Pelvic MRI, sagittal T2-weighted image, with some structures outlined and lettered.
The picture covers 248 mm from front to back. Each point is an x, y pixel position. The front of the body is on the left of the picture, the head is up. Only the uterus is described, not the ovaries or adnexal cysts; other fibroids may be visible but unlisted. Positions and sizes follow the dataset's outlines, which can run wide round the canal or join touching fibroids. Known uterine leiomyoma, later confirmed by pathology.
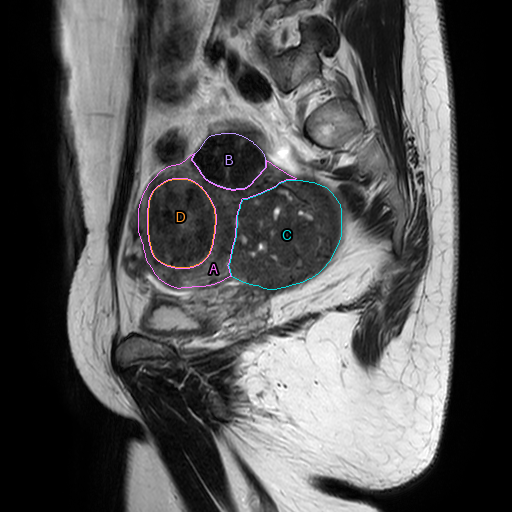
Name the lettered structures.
A: myometrium
B: fibroid 3
C: fibroid 1
D: fibroid 2
Level: through the lateral part of the uterus, away from the endometrium. This slice shows at least three fibroids. Fibroid 1 at (287, 235): 6.3 x 5.1 cm, subserosal, T2 isointense to the myometrium. Fibroid 2 at (181, 217): 4.4 x 3.5 cm, intramural, T2 hypointense to the myometrium. Fibroid 3 at (229, 160): 3.6 x 2.8 cm, intramural/subserosal, T2 hypointense to the myometrium.